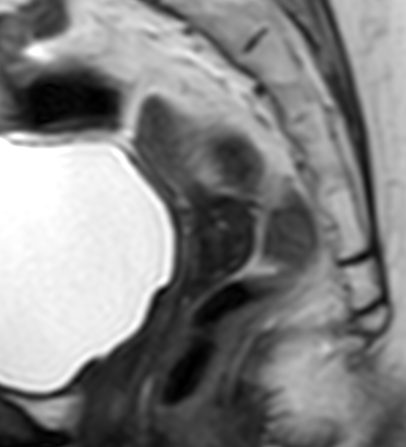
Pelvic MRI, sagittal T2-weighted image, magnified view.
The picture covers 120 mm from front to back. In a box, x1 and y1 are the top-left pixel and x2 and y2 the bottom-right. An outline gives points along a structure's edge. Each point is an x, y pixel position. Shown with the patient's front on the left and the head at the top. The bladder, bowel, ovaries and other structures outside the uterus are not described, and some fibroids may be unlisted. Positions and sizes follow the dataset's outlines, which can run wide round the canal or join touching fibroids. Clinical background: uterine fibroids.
The plane lies through the endocervical canal, with the endometrium out of plane. A 3 mm nabothian cyst is seen.
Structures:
- Uterus: outline 154,94 169,104 174,133 200,188 212,198 243,202 255,217 246,262 224,282 200,291 193,282 190,226 174,193 138,147 138,118
- Endocervical canal: box x1=209 y1=226 x2=220 y2=261
- Nabothian cyst: box x1=218 y1=221 x2=227 y2=227